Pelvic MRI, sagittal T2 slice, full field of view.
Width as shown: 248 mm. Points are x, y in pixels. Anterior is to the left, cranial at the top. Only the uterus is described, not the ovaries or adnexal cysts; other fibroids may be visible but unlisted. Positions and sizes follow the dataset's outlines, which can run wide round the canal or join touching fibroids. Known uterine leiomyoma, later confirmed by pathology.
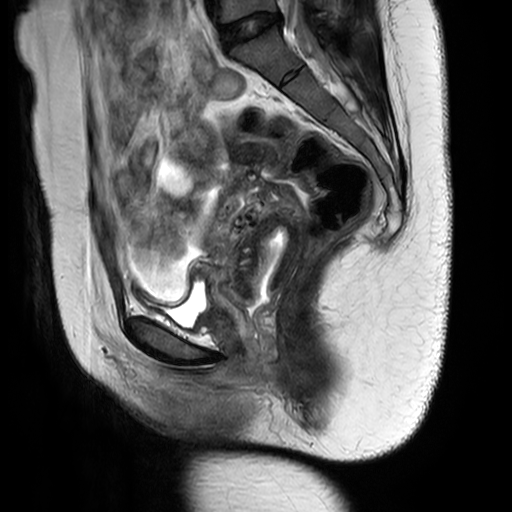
The plane lies through the endocervical canal, with the endometrium out of plane.
The myometrium is seen at (250, 211).
The endocervical canal lies at (271, 249).